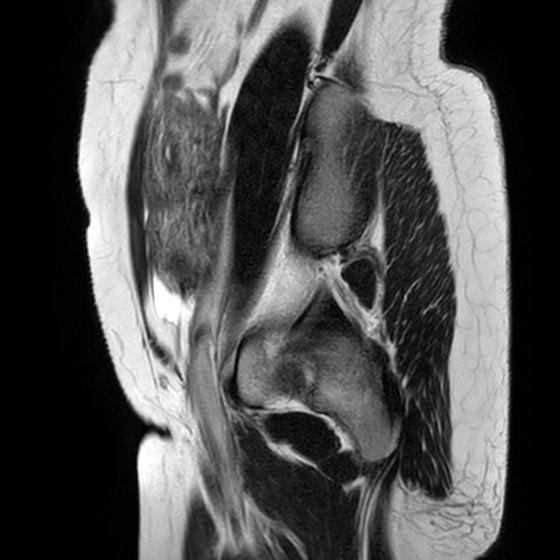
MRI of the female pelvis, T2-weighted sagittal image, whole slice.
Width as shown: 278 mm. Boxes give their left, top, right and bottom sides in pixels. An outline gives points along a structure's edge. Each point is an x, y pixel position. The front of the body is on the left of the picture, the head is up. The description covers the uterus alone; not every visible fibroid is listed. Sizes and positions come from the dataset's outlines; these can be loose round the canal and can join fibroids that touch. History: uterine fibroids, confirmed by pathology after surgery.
Level: through the myometrium, at the margin of the endometrial canal. A 13 x 10 mm fibroid is seen at (179, 263). This slice cuts it off-center. It is T2 hypointense to the myometrium.